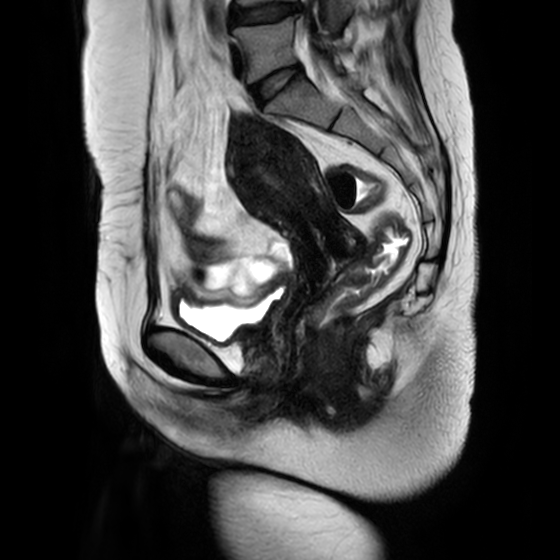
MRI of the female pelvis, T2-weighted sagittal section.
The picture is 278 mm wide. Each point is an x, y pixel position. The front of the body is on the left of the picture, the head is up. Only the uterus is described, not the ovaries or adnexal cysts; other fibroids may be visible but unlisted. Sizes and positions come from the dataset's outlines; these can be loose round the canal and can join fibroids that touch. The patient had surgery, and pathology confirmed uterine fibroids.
The plane lies through the endometrial and endocervical canals. The uterus lies anteverted. In this plane the uterus measures 9.7 x 4.6 cm, fibroids included. This slice shows at least two fibroids. Fibroid 1: 1.5 x 0.9 cm, intramural/subserosal, at the posterior fundus, T2 hypointense to the myometrium. Fibroid 2: 1.1 x 1.1 cm, at the anterior fundus. Fibroid 1 lies mostly within the myometrium and has a subserosal part.
The myometrium is seen at (309, 203).
The endometrial canal lies at (271, 180).
The endocervical canal lies at (330, 261).
Fibroid 1: (277, 137).
Fibroid 2 lies at (242, 163).